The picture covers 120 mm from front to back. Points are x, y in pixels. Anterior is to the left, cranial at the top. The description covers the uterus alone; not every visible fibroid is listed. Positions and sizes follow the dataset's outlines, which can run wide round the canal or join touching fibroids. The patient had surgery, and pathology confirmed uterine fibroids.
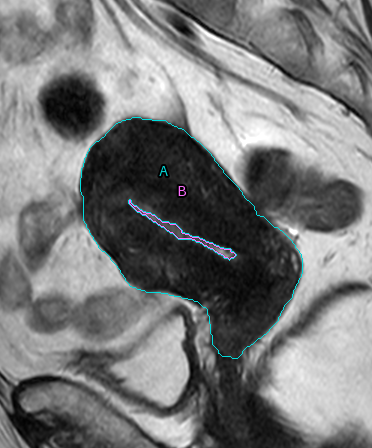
Pelvic MRI, sagittal T2 slice, with lettered outlines.
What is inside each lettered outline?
A: myometrium
B: endometrial canal
The plane lies through the body of the uterus and its endometrium.